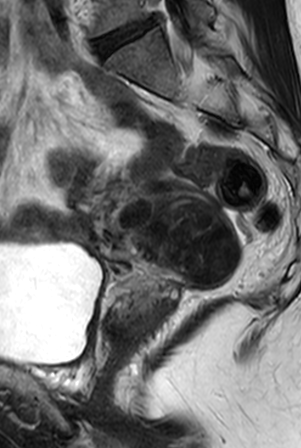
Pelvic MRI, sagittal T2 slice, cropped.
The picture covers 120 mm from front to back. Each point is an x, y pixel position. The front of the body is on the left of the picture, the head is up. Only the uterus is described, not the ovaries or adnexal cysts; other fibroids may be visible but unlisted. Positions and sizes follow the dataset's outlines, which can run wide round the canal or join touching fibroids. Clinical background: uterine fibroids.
This image runs through the lateral part of the uterus, away from the endometrium. At least two fibroids are seen. Fibroid 1: 4.3 x 3.3 cm, intramural/subserosal. Fibroid 2: 1.5 x 1.0 cm, intramural. Both are hypointense to the myometrium on T2. Fibroid 1 lies mostly within the myometrium and has a subserosal part.
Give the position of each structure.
The myometrium is seen at (158, 191).
Fibroid 1: (189, 239).
Fibroid 2 is seen at (130, 215).